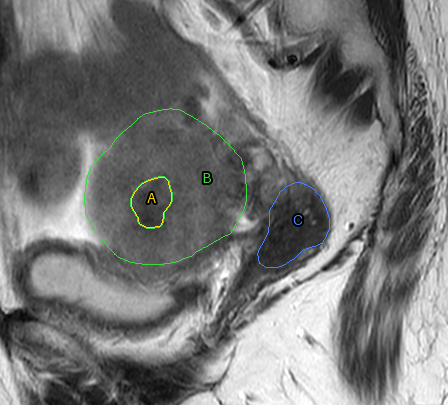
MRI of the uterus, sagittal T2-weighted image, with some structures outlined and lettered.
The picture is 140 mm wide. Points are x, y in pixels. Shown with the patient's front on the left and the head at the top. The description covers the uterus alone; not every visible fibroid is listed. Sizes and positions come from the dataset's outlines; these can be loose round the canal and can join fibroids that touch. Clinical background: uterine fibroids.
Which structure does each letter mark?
A: myoma
B: myometrium
C: myometrium
The plane lies through the myometrium beside the endometrial canal. A myoma at (152, 198) measures 1.7 x 1.2 cm. It is hypointense to the myometrium on T2.